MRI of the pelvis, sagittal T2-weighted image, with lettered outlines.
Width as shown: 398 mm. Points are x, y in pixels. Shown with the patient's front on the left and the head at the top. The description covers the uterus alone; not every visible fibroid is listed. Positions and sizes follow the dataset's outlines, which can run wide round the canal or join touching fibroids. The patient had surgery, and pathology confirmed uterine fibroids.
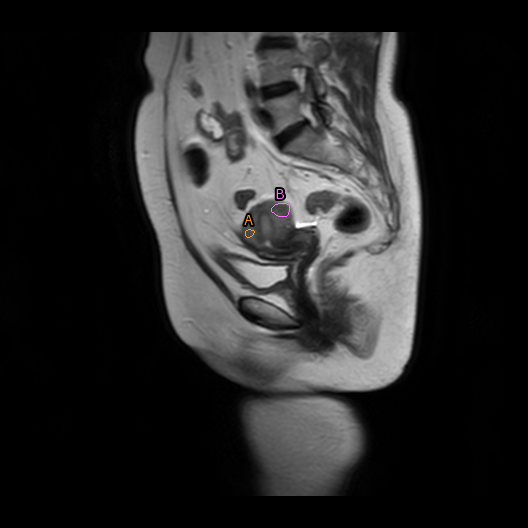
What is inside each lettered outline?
A: fibroid 2
B: fibroid 1
The slice passes through the endometrial canal. At least two fibroids are seen. Fibroid 1 at (281, 209): 1.5 x 1.2 cm, intramural/subserosal, at the posterior fundus, T2 isointense to the myometrium. Fibroid 2 at (249, 233): 8 x 7 mm, in the anterior uterine body. Fibroid 1 is larger on neighboring slices.